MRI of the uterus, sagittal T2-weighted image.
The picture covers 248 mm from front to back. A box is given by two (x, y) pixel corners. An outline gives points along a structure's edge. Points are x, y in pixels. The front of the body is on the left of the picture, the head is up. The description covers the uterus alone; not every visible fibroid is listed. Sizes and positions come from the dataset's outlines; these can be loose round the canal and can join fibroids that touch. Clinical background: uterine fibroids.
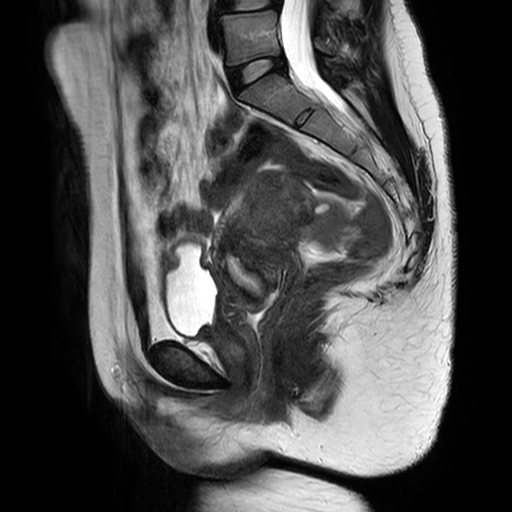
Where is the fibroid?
Box (250, 196)-(290, 229).
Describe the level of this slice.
The plane lies through the cervix and its canal but beside the endometrium.
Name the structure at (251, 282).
Endocervical canal.
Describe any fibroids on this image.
A 20 x 16 mm intramural fibroid is seen at (268, 212). It is T2 isointense to the myometrium.